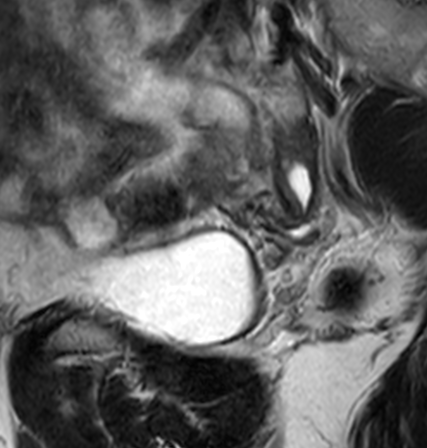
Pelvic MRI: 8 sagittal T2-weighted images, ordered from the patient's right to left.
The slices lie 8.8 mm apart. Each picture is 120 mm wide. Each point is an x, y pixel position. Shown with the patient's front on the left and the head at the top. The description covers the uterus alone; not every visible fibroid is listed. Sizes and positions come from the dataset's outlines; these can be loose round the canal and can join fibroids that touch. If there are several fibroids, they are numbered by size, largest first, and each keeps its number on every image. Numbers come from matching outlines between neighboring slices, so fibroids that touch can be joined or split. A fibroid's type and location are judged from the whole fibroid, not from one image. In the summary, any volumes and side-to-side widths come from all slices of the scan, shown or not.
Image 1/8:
Level: through fibroid tissue at the edge of the uterus. At least one fibroid is seen. Fibroid 1 at (148, 200): 18 x 15 mm, subserosal, off the anterior body.
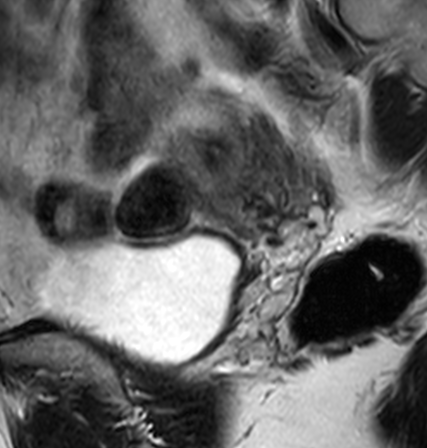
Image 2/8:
This image runs through the edge of the endometrial canal. At least one fibroid is seen. Fibroid 1 at (154, 204): 24 x 18 mm, subserosal, off the anterior body, T2 hypointense to the myometrium.
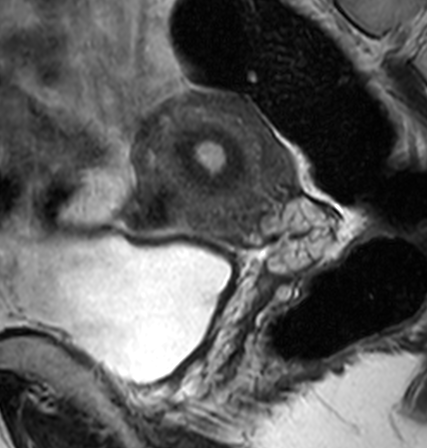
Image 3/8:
The slice passes through the body of the uterus and its endometrium. One fibroid is recorded on this image. Fibroid 1 at (143, 212): 14 x 11 mm, off the anterior body, T2 hypointense to the myometrium.
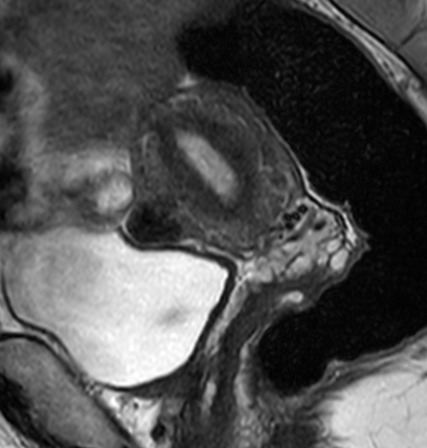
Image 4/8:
This image runs through the body of the uterus and its endometrium. One fibroid is recorded on this image. Fibroid 1 at (157, 219): 15 x 15 mm, subserosal, off the anterior body, T2 hypointense to the myometrium.
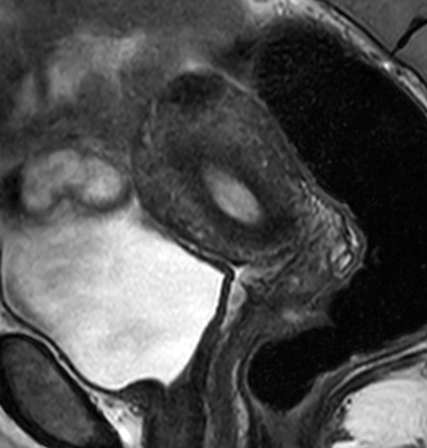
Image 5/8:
The slice passes through the endometrial canal. One fibroid is recorded on this image. Fibroid 2 at (197, 90): 20 x 12 mm, at the posterior fundus, T2 hypointense to the myometrium.
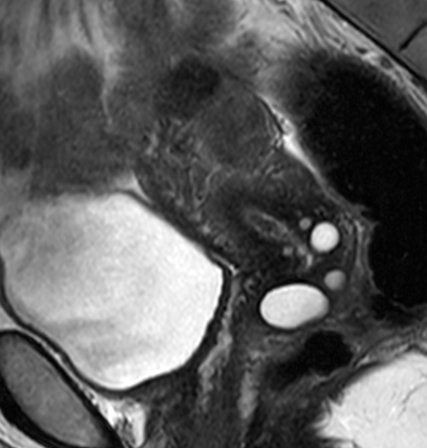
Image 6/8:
This image runs through the endocervical canal, with the endometrium out of plane. At least one fibroid is seen. Fibroid 2 at (193, 83): 19 x 14 mm, in the posterior fundus, T2 hypointense to the myometrium. At least seven nabothian cysts are seen, the largest 20 mm.
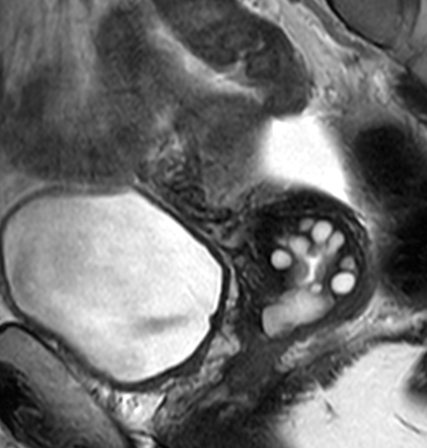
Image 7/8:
This image runs through the cervix and its canal but beside the endometrium. At least nine nabothian cysts are seen, the largest 18 mm.
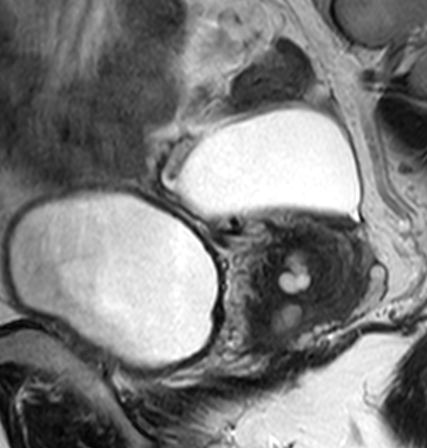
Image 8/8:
The slice passes through the cervix. At least two nabothian cysts are seen, the largest 10 mm.
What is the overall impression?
The uterus lies anteverted. There are at least two fibroids. Fibroid 1, the largest (image 2): 24 x 18 mm, subserosal, off the anterior body, T2 hypointense to the myometrium. Fibroid 2 (image 6): 19 x 14 x 18 mm, in the posterior fundus, T2 hypointense to the myometrium. Total fibroid volume is about 10 mL. Nabothian cysts are present, up to 20 mm.